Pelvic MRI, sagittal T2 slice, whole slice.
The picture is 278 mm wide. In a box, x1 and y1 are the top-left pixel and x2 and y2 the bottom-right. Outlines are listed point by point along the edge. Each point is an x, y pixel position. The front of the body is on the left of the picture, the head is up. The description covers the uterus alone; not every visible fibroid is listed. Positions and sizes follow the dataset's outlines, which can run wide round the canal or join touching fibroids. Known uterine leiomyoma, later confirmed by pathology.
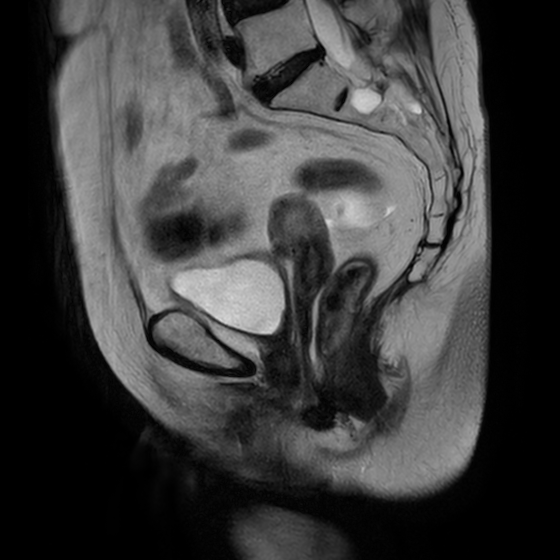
This image runs along the endocervical canal and up the endometrial canal. The uterus is 5.2 x 3.1 cm on this image, leiomyomas included. There is a 1.2 x 1.0 cm intramural/subserosal leiomyoma at (280, 250). It lies mostly within the myometrium and has a subserosal part. It is about isointense to the myometrium on T2.